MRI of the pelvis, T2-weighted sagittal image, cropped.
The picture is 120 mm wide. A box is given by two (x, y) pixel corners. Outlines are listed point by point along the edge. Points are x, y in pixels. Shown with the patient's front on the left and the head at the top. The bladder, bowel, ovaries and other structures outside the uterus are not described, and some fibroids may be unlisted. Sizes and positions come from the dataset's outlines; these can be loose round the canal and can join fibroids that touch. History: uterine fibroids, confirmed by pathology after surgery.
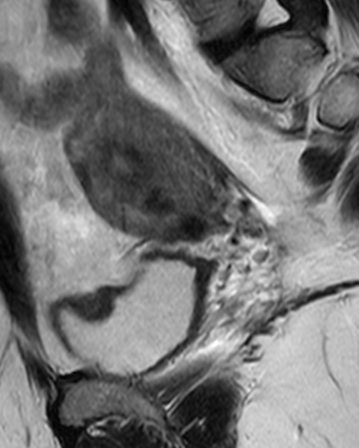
This image runs through the myometrium, at the margin of the endometrial canal. At least three myomas are seen. Myoma 1: 1.0 x 0.9 cm, intramural, in the anterior uterine body, T2 hypointense to the myometrium. Myoma 2: 9 x 7 mm, intramural, low in the anterior body, near the isthmus. Myoma 3: 6 x 4 mm, intramural.
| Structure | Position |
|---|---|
| uterus with any fibroids | outline (120, 90) (133, 90) (181, 125) (229, 173) (232, 226) (226, 232) (160, 242) (120, 232) (89, 203) (70, 160) (70, 136) (86, 109) |
| endometrium | outline (115, 146) (132, 173) (129, 173) (115, 164) (113, 161) |
| myoma 1 | box (146, 187)-(174, 213) |
| myoma 2 | box (181, 214)-(202, 238) |
| myoma 3 | box (126, 148)-(141, 160) |